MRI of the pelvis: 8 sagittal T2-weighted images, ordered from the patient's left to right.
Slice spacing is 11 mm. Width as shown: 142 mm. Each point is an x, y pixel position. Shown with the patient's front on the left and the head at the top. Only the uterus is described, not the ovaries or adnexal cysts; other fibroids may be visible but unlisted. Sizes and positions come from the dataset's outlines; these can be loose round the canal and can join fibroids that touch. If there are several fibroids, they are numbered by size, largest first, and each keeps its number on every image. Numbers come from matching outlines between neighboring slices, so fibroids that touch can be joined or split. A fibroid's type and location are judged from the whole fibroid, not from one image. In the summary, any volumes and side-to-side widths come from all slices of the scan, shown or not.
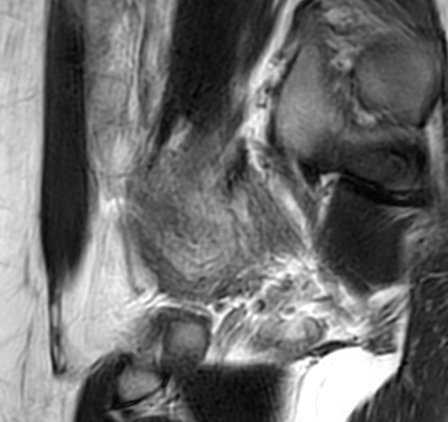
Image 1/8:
This image runs through the left lateral part of the uterus, away from the endometrium.
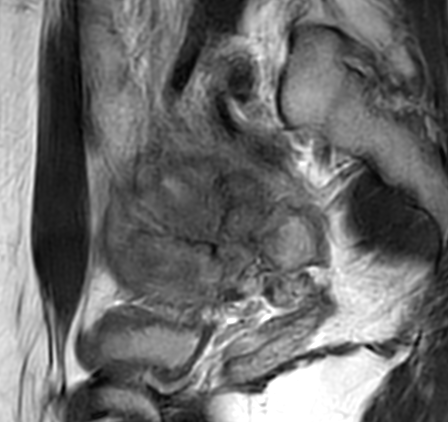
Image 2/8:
The plane lies through the edge of the endometrial canal.
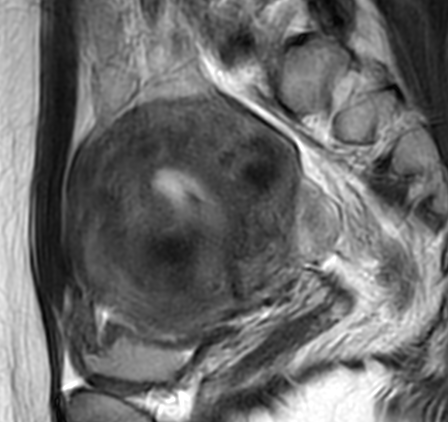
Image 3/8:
This image runs through the endometrial canal. This slice shows at least four leiomyomas. Leiomyoma 1 at (171, 252): 1.2 x 1.0 cm, in the anterior body, T2 hypointense to the myometrium. Leiomyoma 5 at (262, 173): 1.8 x 1.6 cm, intramural, in the posterior body, T2 hypointense to the myometrium. Leiomyoma 10 at (147, 151): 9 x 5 mm, intramural, at the anterior fundus. Leiomyoma 13 at (226, 158): 6 x 4 mm, intramural, high in the posterior body, near the fundus.
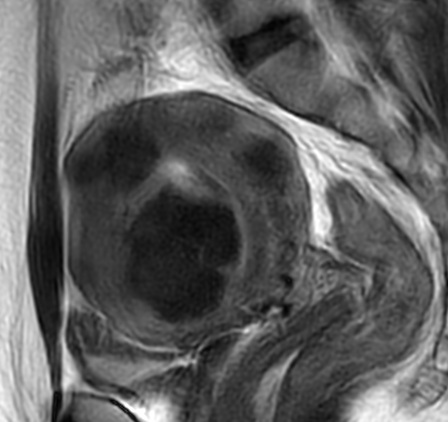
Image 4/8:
Level: through the edge of the endometrial canal. At least five leiomyomas are seen. Leiomyoma 1 at (177, 245): 4.4 x 3.7 cm, transmural (submucosal/subserosal), in the anterior uterine body, T2 hypointense to the myometrium. Leiomyoma 2 at (129, 153): 3.0 x 2.1 cm, at the anterior fundus, T2 hypointense to the myometrium. Leiomyoma 5 at (269, 167): 1.9 x 1.5 cm, intramural, in the posterior body, T2 hypointense to the myometrium. Leiomyoma 7 at (221, 122): 1.1 x 0.8 cm, intramural, at the posterior fundus. Leiomyoma 8 at (82, 274): 8 x 6 mm, intramural/subserosal, in the anterior body.
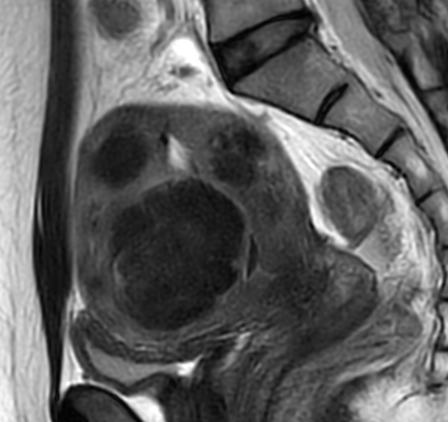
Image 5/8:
This image runs through the body of the uterus and its endometrium. At least four leiomyomas are seen. Leiomyoma 1 at (177, 250): 5.0 x 4.2 cm, transmural (submucosal/subserosal), in the anterior uterine body, T2 hypointense to the myometrium. Leiomyoma 2 at (126, 151): 2.2 x 1.9 cm, in the anterior fundus, T2 hypointense to the myometrium. Leiomyoma 3 at (232, 160): 2.1 x 1.8 cm, intramural, in the posterior body, T2 hypointense to the myometrium. Leiomyoma 8 at (93, 284): 7 x 7 mm, in the anterior body.
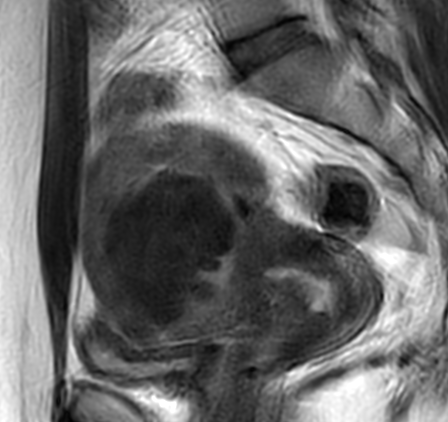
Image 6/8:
The slice passes through the endocervical canal, with the endometrium out of plane. Four leiomyomas are recorded on this image. Leiomyoma 1 at (158, 239): 5.0 x 4.0 cm, transmural (submucosal/subserosal), in the anterior uterine body, T2 hypointense to the myometrium. Leiomyoma 9 at (158, 154): 1.1 x 0.7 cm, T2 isointense to the myometrium. Leiomyoma 11 at (216, 146): 10 x 6 mm, intramural, in the posterior body just below the fundus. Leiomyoma 12 at (240, 205): 9 x 5 mm, intramural, in the posterior uterine body.
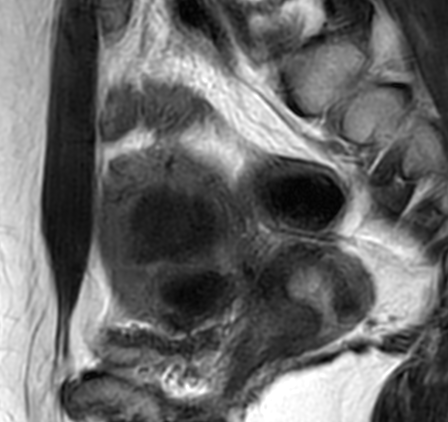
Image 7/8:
This image runs through the cervix and its canal but beside the endometrium. This slice shows at least two leiomyomas. Leiomyoma 1 at (167, 223): 3.1 x 2.6 cm, in the anterior body. Leiomyoma 4 at (194, 295): 2.4 x 1.6 cm, intramural, in the anterior body just above the isthmus. Both are hypointense to the myometrium on T2.
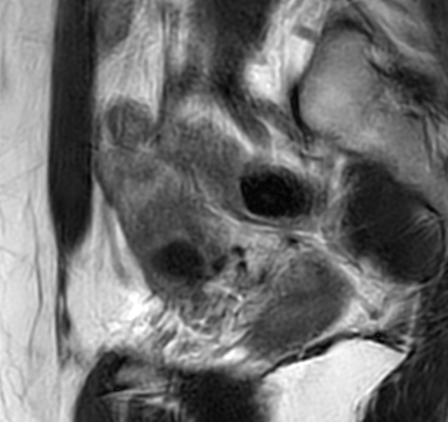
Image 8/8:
This image runs through the right lateral part of the uterus, away from the endometrium. At least one leiomyoma is seen. Leiomyoma 6 at (175, 259): 1.7 x 1.2 cm, intramural, in the anterior body, T2 hypointense to the myometrium.
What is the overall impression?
The uterus is anteverted. With any fibroids the uterus measures about 10.2 x 7.8 x 8.8 cm (two sagittal diameters x width) and 330 mL. There are at least 16 leiomyomas. Leiomyoma 1, the largest (image 5): 5.0 x 4.2 x 5.0 cm, transmural (submucosal/subserosal), in the anterior uterine body, T2 hypointense to the myometrium. Leiomyoma 2 (image 4): 3.0 x 2.1 x 2.2 cm, in the anterior fundus, T2 hypointense to the myometrium. Leiomyoma 3 (image 5): 2.1 x 1.8 cm, intramural, in the posterior body, T2 hypointense to the myometrium. The leiomyomas together take up about 74 mL. The diagnosis of leiomyoma was confirmed by pathology.